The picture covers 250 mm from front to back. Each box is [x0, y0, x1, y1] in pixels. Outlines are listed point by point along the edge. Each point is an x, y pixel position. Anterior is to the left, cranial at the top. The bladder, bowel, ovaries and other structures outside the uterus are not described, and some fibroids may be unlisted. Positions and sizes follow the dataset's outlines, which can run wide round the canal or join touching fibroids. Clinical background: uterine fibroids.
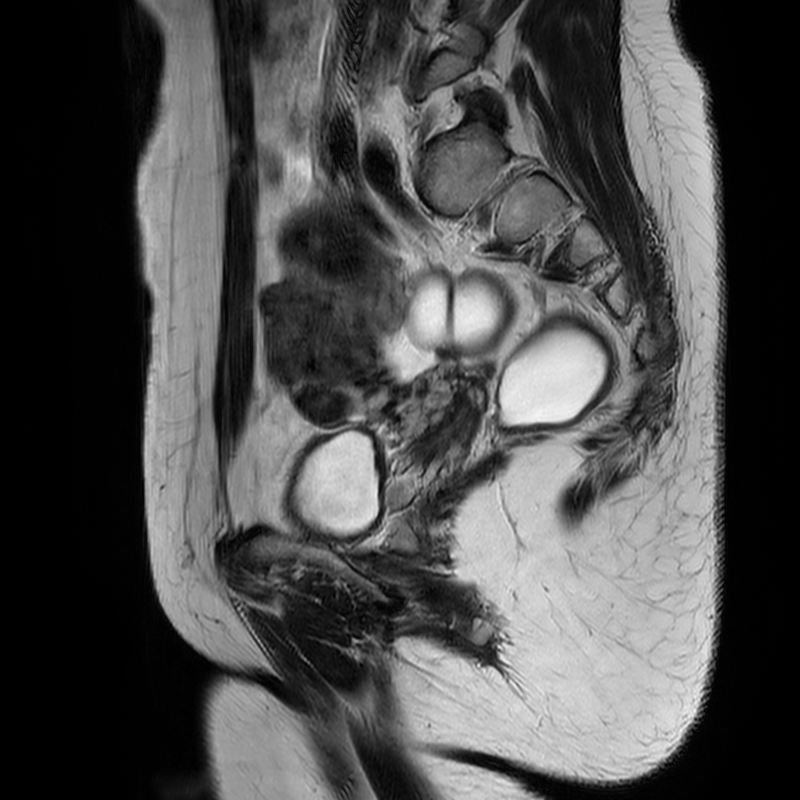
Pelvic MRI, T2-weighted sagittal section, full field of view.
This image runs through the lateral part of the uterus. Two leiomyomas are recorded on this image. Leiomyoma 1: 29 x 21 mm, T2 hypointense to the myometrium. Leiomyoma 2: 19 x 13 mm, intramural/subserosal.
The whole uterus lies at outline 326,202 369,208 381,218 405,279 401,323 371,322 382,369 377,379 390,395 339,428 304,418 290,392 269,377 259,312 266,285 290,277 276,242 283,224.
Leiomyoma 1 occupies outline 326,211 352,222 370,241 369,259 357,276 346,281 315,274 281,251 288,232.
Leiomyoma 2 lies at outline 306,388 338,392 348,397 350,407 346,423 339,428 322,428 304,418 292,405 291,399 297,391.